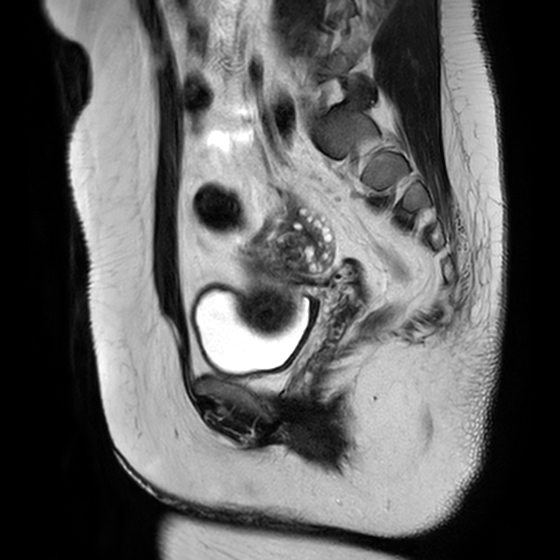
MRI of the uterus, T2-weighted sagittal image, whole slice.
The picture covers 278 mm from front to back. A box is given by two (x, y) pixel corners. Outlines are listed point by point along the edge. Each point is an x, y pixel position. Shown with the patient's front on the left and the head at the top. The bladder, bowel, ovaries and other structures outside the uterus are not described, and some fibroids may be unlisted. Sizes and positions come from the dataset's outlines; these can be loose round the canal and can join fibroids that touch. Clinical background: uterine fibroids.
The slice passes through fibroid tissue at the edge of the uterus. A fibroid measures 2.9 x 2.5 cm. It is larger on neighboring slices.
The fibroid is seen at box (241, 284)-(296, 333).